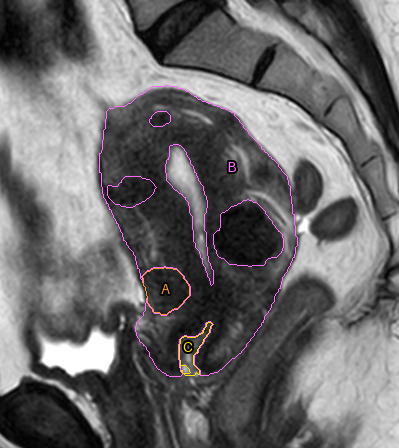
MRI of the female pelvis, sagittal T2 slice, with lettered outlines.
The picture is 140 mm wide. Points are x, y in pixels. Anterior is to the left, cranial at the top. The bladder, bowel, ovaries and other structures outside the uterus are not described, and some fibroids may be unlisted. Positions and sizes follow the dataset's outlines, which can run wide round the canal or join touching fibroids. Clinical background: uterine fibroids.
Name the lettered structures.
A: fibroid 2
B: myometrium and cervical stroma
C: endocervical canal
The plane lies through the endometrial and endocervical canals. Four fibroids are recorded on this image. Fibroid 1 at (247, 237): 2.5 x 2.3 cm, in the posterior body just above the isthmus, T2 hypointense to the myometrium. Fibroid 2 at (166, 289): 1.8 x 1.7 cm, intramural, at the anterior isthmus, reaching the serosa. Fibroid 3 at (132, 190): 1.7 x 1.1 cm, intramural, in the anterior body just below the fundus, T2 hypointense to the myometrium. Fibroid 4 at (160, 118): 7 x 5 mm, intramural, at the fundus. There is a nabothian cyst of 4 mm.